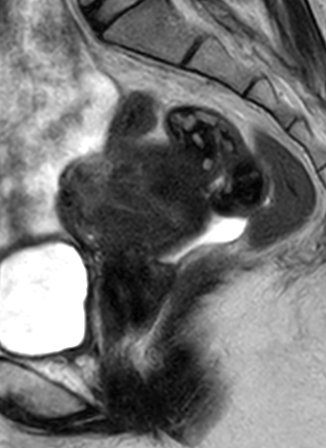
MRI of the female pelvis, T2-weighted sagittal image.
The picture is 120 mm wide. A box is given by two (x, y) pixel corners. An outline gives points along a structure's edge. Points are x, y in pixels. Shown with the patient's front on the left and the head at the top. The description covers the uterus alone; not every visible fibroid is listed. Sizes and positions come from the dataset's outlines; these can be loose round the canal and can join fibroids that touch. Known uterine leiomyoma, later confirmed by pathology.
This image runs through the myometrium beside the endometrial canal. A fibroid measures 4.1 x 3.8 cm. This slice cuts it off-center.
[{"name": "whole uterus", "at": "outline (134, 140) (169, 143) (194, 159) (210, 217) (199, 237) (172, 255) (167, 295) (147, 330) (102, 353) (90, 262) (62, 228) (56, 197) (66, 160)"}, {"name": "fibroid", "at": "outline (143, 146) (181, 148) (205, 183) (206, 227) (175, 252) (131, 238) (107, 214) (109, 177) (121, 159)"}]